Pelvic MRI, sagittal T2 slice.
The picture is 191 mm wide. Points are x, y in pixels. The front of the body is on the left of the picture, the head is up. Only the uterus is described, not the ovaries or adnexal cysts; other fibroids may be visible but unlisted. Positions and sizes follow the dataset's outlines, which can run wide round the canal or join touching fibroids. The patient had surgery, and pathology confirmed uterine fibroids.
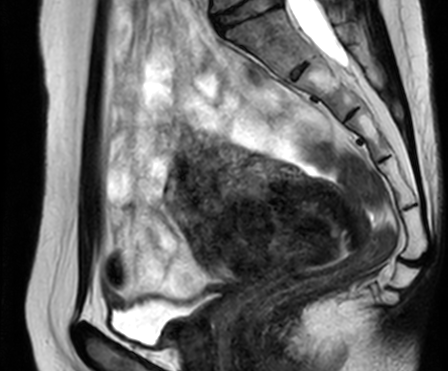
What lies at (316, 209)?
Endocervical canal.
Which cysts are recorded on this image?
There is a nabothian cyst of 4 mm.
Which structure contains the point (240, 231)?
Myoma.
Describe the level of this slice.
This image runs through the endocervical canal, with the endometrium out of plane.
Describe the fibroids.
There is a 3.5 x 3.1 cm intramural myoma. It is T2 hypointense to the myometrium.
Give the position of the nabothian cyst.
(334, 234).